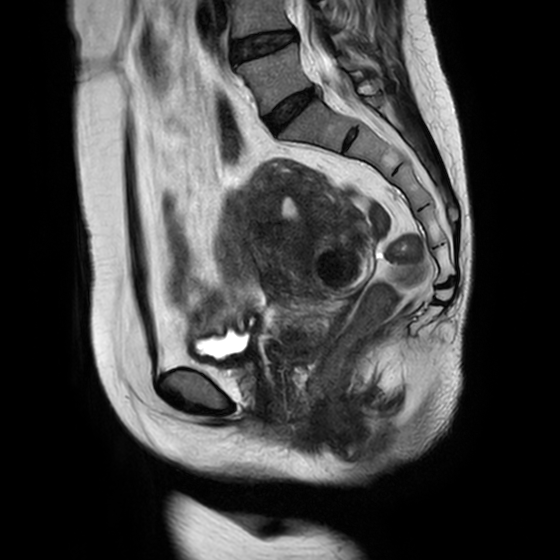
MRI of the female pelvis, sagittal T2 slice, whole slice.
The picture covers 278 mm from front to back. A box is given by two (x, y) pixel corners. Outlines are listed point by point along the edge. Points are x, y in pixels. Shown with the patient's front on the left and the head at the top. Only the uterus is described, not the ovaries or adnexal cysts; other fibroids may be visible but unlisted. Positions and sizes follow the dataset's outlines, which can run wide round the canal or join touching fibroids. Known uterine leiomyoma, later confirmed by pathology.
Level: through the body of the uterus and its endometrium. This slice shows at least three fibroids. Fibroid 1: 23 x 22 mm, in the posterior body just above the isthmus, T2 hypointense to the myometrium. Fibroid 2: 22 x 18 mm, intramural, in the anterior body. Fibroid 3: 20 x 17 mm, intramural/subserosal, low in the anterior body, near the isthmus.
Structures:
- Uterus: outline (279, 157) (322, 174) (367, 219) (375, 267) (353, 295) (296, 309) (267, 298) (235, 206) (260, 165)
- Endometrial canal: outline (285, 196) (290, 197) (294, 201) (300, 214) (299, 221) (296, 221) (290, 217) (284, 217) (282, 215) (282, 200)
- Fibroid 1: outline (331, 246) (349, 248) (361, 258) (358, 275) (351, 283) (340, 288) (325, 284) (317, 271) (321, 253)
- Fibroid 2: outline (251, 219) (281, 225) (284, 236) (273, 256) (270, 258) (262, 257) (251, 243) (249, 233) (249, 222)
- Fibroid 3: outline (271, 266) (276, 266) (291, 276) (293, 296) (290, 299) (275, 302) (267, 298) (262, 287) (262, 280) (266, 268)